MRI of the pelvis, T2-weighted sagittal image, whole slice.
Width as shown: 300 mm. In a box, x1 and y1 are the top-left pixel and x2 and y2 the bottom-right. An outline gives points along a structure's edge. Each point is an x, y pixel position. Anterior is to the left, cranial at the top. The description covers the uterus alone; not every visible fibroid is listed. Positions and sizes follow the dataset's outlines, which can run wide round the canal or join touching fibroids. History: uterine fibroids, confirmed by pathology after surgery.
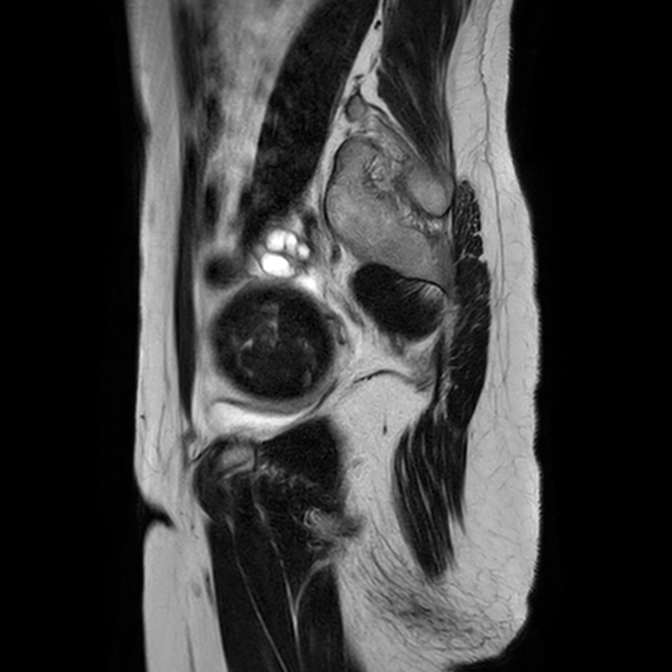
The slice passes through the lateral part of the uterus. An intramural/subserosal fibroid measures 5.5 x 5.1 cm. It is larger on neighboring slices. It is T2 hypointense to the myometrium.